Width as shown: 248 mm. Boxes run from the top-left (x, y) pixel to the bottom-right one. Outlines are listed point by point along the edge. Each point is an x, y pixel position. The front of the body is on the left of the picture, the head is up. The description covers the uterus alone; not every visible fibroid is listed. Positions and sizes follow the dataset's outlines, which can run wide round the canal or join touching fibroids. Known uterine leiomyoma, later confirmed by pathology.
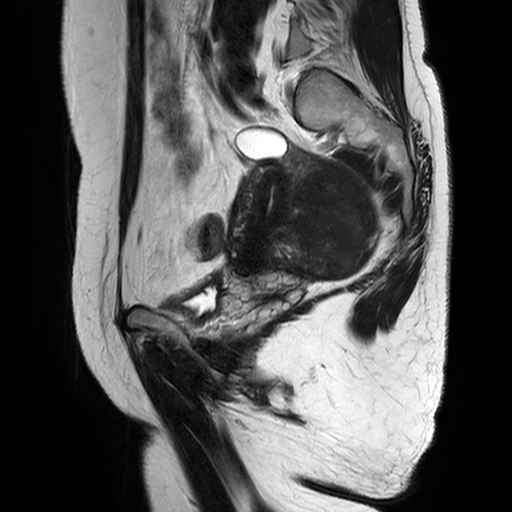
MRI of the uterus, T2-weighted sagittal section, whole slice.
Findings: This image runs through the edge of the endometrial canal. There is a 58 x 45 mm leiomyoma in the posterior uterine body.
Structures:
- Uterus with any fibroids: outline 261,159 277,161 292,182 302,168 314,163 330,163 361,182 374,225 374,246 363,267 336,281 311,276 297,265 282,237 273,258 257,274 240,276 229,267 227,225 238,189
- Endometrium: outline 273,185 273,188 272,189 272,202 271,203 271,208 266,214 269,210 269,201 270,200 270,194 271,193 271,189
- Leiomyoma: outline 314,163 330,163 361,182 374,225 374,246 367,262 336,281 303,271 282,233 290,212 290,186 302,168
Impression: Uterine leiomyoma, 58 x 45 mm in this plane.